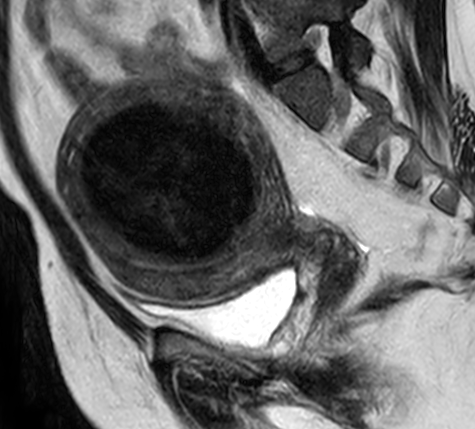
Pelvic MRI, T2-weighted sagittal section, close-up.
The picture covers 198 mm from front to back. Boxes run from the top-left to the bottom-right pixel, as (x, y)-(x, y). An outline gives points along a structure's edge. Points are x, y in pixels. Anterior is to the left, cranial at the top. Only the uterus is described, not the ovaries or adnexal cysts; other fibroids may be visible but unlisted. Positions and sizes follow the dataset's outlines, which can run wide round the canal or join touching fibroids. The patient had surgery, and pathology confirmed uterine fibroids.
Findings: Level: through the body of the uterus and its endometrium. A leiomyoma in the posterior body measures 7.8 x 6.2 cm. On T2 it is hypointense relative to the myometrium.
On this image:
- Whole uterus: box (57, 78)-(296, 301)
- Endometrial canal: outline (229, 255) (233, 255) (230, 258) (218, 262) (213, 265) (192, 269) (153, 268) (139, 264) (134, 264) (129, 260) (139, 261) (153, 265) (177, 266) (178, 265) (202, 264) (210, 260) (226, 257)
- Leiomyoma: box (80, 104)-(259, 258)
Impression: Uterine leiomyoma, 7.8 x 6.2 cm in this plane.